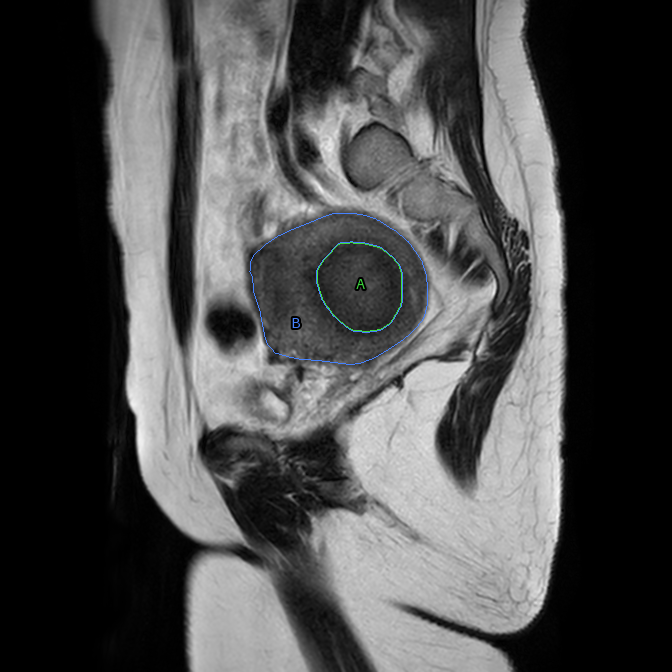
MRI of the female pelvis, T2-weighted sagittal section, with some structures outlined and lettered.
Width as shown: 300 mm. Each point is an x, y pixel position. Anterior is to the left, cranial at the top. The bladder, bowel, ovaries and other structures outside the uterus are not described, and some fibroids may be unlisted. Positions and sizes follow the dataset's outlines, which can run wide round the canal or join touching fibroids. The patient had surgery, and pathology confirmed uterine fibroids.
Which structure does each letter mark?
A: myoma
B: myometrium
Level: through the lateral part of the uterus. There is a 43 x 38 mm intramural myoma. It is T2 hypointense to the myometrium.